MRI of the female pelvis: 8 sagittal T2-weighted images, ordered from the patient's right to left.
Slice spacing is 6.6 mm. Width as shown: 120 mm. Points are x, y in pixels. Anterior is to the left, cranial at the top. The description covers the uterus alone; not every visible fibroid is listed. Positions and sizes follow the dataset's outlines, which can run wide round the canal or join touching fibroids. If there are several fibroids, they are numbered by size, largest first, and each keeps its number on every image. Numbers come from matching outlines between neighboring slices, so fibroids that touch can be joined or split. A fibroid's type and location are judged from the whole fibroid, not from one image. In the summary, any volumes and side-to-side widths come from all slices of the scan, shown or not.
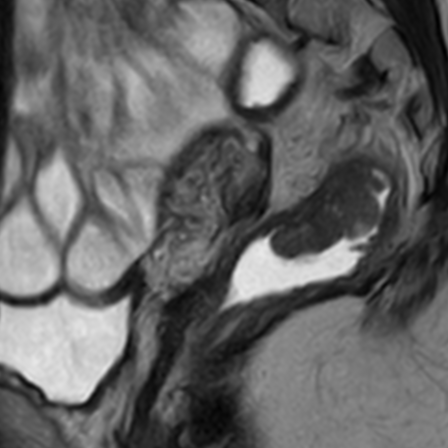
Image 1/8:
This image runs through the right lateral part of the uterus. Points: myometrium (221, 178).
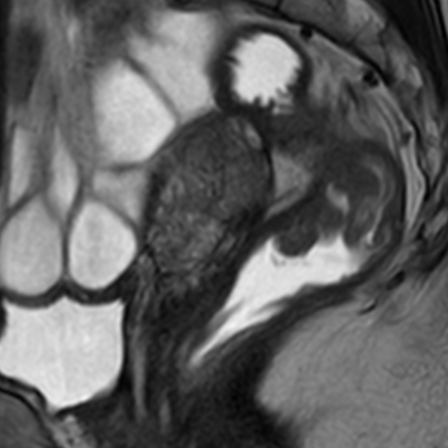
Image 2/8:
The slice passes through the right lateral part of the uterus. Points: myometrium (212, 176).
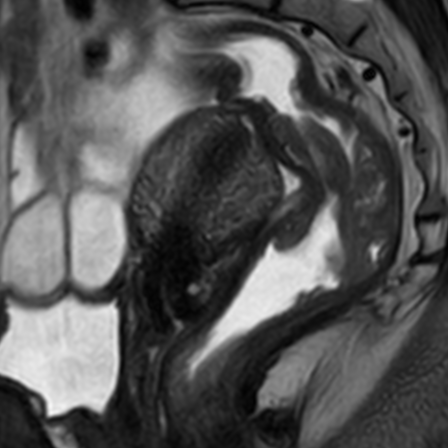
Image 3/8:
Level: through the endocervical canal and the edge of the endometrial canal. There is a nabothian cyst of 3 mm. Points: myometrium (187, 206), endocervical canal (165, 302), endometrial canal (221, 149), nabothian cyst (193, 289).
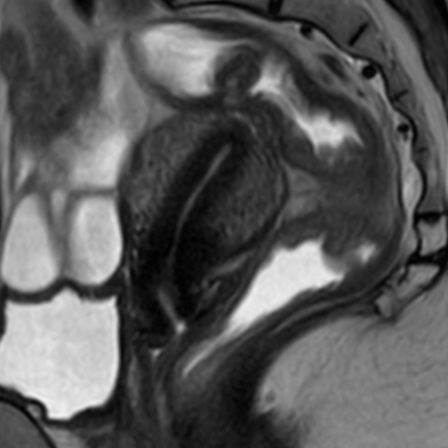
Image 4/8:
Level: along the endocervical canal and up the endometrial canal. Points: myometrium (249, 187), endocervical canal (167, 287).
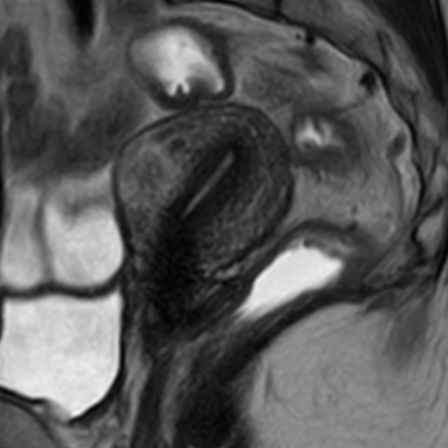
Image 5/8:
This image runs through the body of the uterus and its endometrium. A 2.1 x 1.8 cm intramural/subserosal leiomyoma is seen low in the anterior body, near the isthmus. Points: cervical stroma (173, 256), endometrial canal (221, 171), leiomyoma (150, 178).
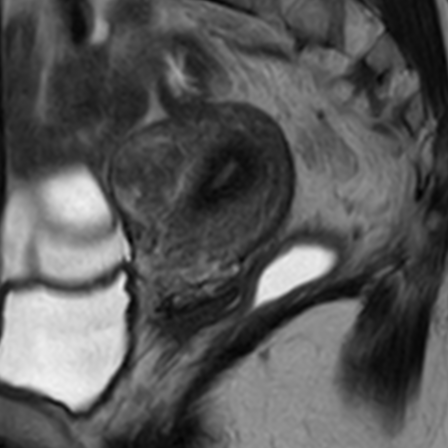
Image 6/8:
This image runs through the edge of the endometrial canal. A 2.5 x 2.0 cm intramural/subserosal leiomyoma is seen low in the anterior body, near the isthmus. Points: myometrium (221, 226), endometrial canal (226, 171), leiomyoma (149, 173).
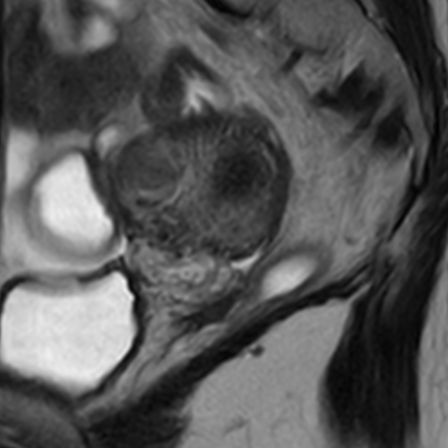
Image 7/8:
Level: through the left lateral part of the uterus, away from the endometrium. An intramural/subserosal leiomyoma in the anterior body just above the isthmus measures 2.3 x 2.0 cm. Points: myometrium (230, 186), leiomyoma (143, 176).
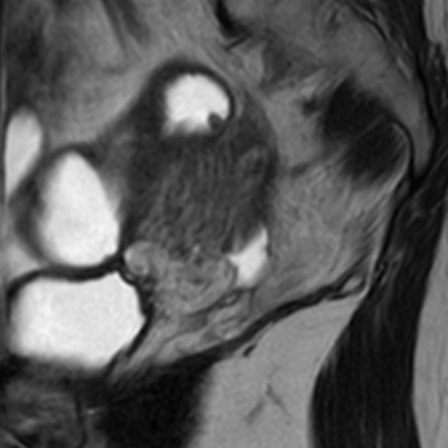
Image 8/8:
The slice passes through the left lateral part of the uterus. Points: myometrium (199, 197).
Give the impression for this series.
The uterus measures 6.7 x 4.2 cm on its largest sagittal section. One leiomyoma is recorded. The leiomyoma (image 6): 2.5 x 2.0 cm, intramural/subserosal, in the anterior body just above the isthmus. One nabothian cyst of 3 mm. Pathology after surgery confirmed uterine fibroids.